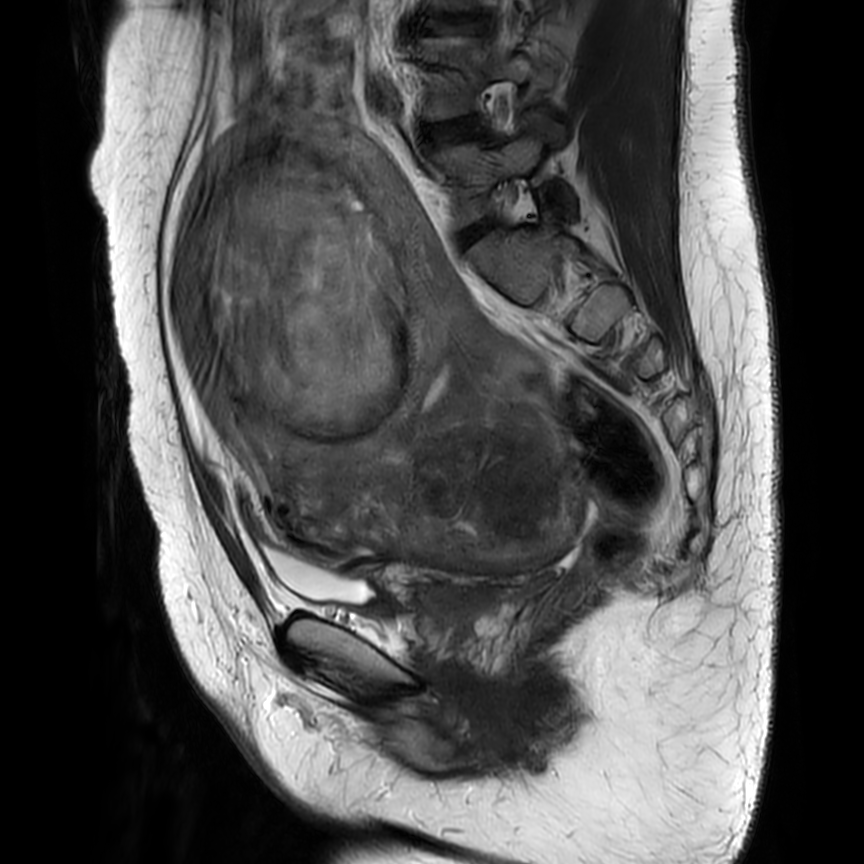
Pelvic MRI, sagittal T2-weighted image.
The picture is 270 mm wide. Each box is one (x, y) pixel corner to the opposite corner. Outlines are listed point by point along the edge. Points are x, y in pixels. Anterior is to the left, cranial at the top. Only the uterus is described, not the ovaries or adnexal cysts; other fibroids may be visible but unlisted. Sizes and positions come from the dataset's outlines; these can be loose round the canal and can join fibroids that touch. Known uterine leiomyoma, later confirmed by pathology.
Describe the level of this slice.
This image runs through the body of the uterus and its endometrium.
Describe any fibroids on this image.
Two fibroids are recorded on this image. Fibroid 1 at (310, 310): 95 x 61 mm, intramural. Fibroid 2 at (495, 478): 49 x 37 mm, in the posterior body, T2 hypointense to the myometrium. The distance from fibroid 1 to the endometrium is 6 mm.
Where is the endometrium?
Outline 445,366 447,376 446,385 440,396 426,410 423,411 423,406 428,390 431,384 434,383 438,378 441,370.